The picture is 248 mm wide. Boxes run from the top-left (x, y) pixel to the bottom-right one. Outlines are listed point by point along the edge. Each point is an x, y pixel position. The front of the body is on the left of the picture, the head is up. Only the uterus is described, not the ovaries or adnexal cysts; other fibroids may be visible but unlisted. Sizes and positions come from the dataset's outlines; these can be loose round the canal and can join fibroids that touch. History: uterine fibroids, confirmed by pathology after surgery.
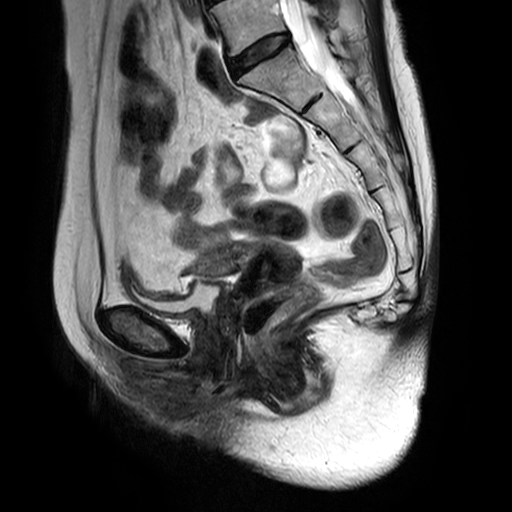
MRI of the female pelvis, sagittal T2-weighted image, whole slice.
The plane lies through the cervix and its canal but beside the endometrium.
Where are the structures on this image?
Uterus with any fibroids: outline 246,238 272,240 294,248 301,257 299,272 287,280 251,278 242,270 230,275 178,276 180,270 199,253.
The endocervical canal is seen at box (263, 262) to (267, 279).